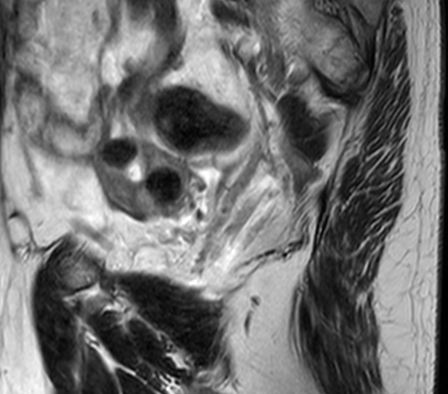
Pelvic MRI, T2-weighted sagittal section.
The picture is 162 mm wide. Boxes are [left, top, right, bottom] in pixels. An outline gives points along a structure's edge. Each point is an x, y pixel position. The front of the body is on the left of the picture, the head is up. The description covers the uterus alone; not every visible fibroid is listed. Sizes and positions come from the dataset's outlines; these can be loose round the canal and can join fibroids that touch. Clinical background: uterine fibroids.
Findings: This image runs through the edge of the endometrial canal. Two fibroids are recorded on this image. Fibroid 1: 1.4 x 1.3 cm, intramural. Fibroid 2: 1.3 x 1.1 cm, intramural/subserosal. Both are T2 hypointense to the myometrium.
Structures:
- Uterus with any fibroids: outline 112,139 151,143 186,166 187,191 173,213 139,221 108,205 95,169 95,154 99,145
- Endometrium: box [126, 160, 143, 179]
- Fibroid 1: outline 158,169 174,171 181,181 179,195 169,203 157,202 151,197 146,185 149,175
- Fibroid 2: outline 115,141 130,141 135,145 135,155 126,167 111,167 103,159 106,145
Impression: Multiple uterine fibroids, the largest 1.4 x 1.3 cm in this plane.